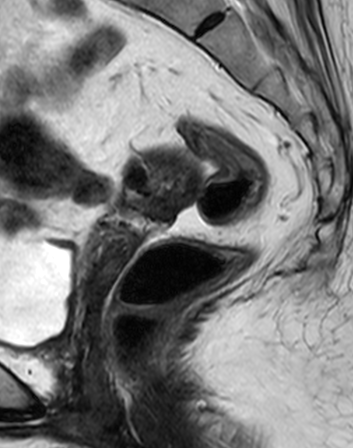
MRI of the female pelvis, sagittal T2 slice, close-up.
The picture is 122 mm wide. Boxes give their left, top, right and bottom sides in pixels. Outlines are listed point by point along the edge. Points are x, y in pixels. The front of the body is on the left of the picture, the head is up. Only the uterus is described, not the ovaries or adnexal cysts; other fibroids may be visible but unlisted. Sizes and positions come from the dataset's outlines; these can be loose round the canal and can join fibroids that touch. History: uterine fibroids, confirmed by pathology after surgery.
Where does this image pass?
The plane lies through the lateral part of the uterus, away from the endometrium.
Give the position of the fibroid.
Box left=123, top=168, right=146, bottom=192.
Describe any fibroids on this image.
A 9 x 8 mm intramural fibroid is seen at (136, 182). It is hypointense to the myometrium on T2.